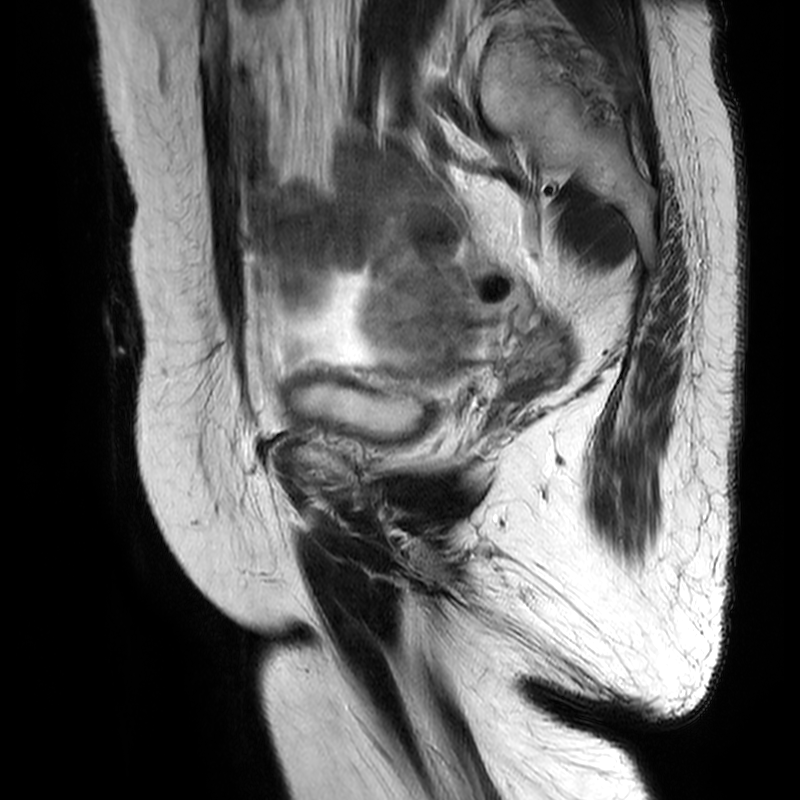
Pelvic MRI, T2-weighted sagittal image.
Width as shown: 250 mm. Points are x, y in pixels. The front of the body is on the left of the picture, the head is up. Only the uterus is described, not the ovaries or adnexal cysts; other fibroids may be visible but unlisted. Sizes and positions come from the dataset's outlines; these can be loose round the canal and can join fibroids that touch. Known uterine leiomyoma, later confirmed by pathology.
Level: through the lateral part of the uterus.
The myometrium is seen at (419, 310).